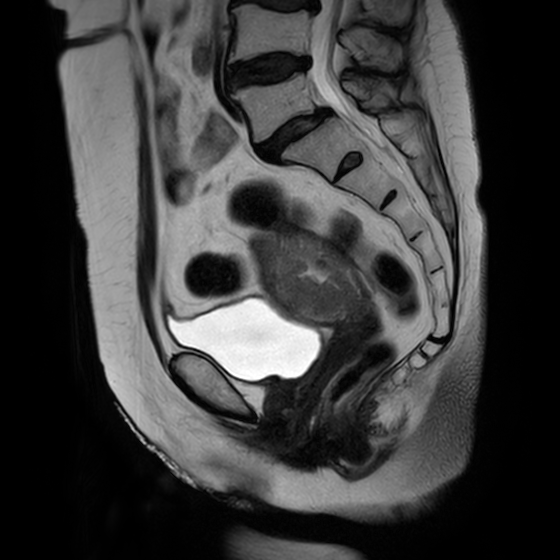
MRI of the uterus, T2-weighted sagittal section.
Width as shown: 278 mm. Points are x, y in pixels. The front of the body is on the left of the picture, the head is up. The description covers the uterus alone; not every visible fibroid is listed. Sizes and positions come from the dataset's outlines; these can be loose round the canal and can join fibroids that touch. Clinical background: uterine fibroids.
Findings: Level: through the uterine canal. A leiomyoma measures 6 x 5 mm.
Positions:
- Myometrium: (347, 298)
- Uterine canal: (310, 271)
- Leiomyoma: (320, 264)
Impression: Uterine leiomyoma, 6 x 5 mm in this plane.